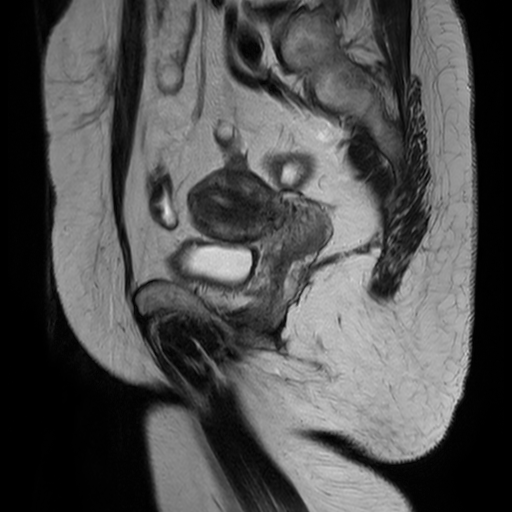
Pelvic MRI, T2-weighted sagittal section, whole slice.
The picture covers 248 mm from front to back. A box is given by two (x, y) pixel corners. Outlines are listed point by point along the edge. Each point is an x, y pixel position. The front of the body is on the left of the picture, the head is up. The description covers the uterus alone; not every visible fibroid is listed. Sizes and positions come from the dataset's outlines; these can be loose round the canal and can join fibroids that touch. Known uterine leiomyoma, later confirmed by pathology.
The plane lies through the myometrium, at the margin of the endometrial canal. There is a 10 x 7 mm myoma at the fundus. It is larger on neighboring slices. It is T2 isointense to the myometrium.
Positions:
- Uterus: outline (220, 169) (247, 170) (269, 184) (281, 197) (284, 206) (283, 219) (277, 228) (254, 239) (230, 241) (210, 235) (195, 225) (188, 194) (203, 179)
- Endometrial canal: outline (209, 196) (217, 196) (224, 198) (231, 203) (231, 206) (230, 207) (224, 206) (216, 199)
- Myoma: box (188, 193)-(201, 212)